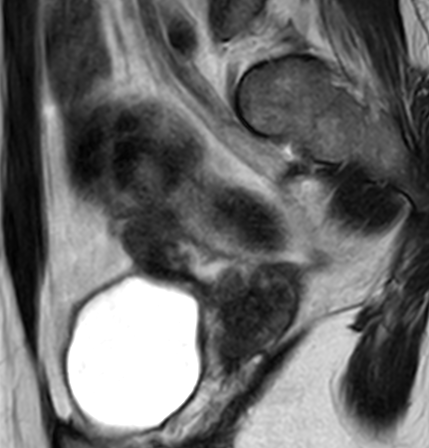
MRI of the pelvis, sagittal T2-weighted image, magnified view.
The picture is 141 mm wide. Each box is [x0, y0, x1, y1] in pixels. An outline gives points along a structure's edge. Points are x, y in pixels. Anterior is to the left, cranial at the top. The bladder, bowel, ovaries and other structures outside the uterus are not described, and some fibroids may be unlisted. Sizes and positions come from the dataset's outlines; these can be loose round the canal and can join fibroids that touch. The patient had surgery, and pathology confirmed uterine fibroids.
This image runs through the lateral part of the uterus.
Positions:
- Whole uterus (part 1): outline 232,268 270,271 277,276 285,290 282,318 264,339 243,353 226,344 218,296 217,277
- Whole uterus (part 2): outline 152,203 164,203 176,214 188,243 188,267 171,270 150,265 126,244 123,229 127,215